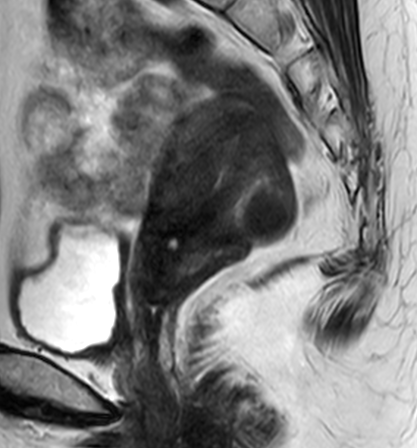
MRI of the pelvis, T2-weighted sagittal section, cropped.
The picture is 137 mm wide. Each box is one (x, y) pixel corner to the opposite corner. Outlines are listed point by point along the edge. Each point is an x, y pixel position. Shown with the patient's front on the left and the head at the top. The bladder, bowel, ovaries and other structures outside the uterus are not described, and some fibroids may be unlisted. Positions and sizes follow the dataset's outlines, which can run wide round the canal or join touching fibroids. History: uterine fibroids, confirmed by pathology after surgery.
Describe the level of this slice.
The slice passes through the body of the uterus and its endometrium.
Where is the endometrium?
Outline 237,137 225,175 212,193.
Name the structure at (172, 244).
Nabothian cyst.
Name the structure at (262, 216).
Leiomyoma.
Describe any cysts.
There is a nabothian cyst of 5 mm.
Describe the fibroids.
A 1.6 x 1.5 cm intramural leiomyoma is seen in the posterior body at (262, 216). It lies 10 mm from the endometrium. It is hypointense to the myometrium on T2.